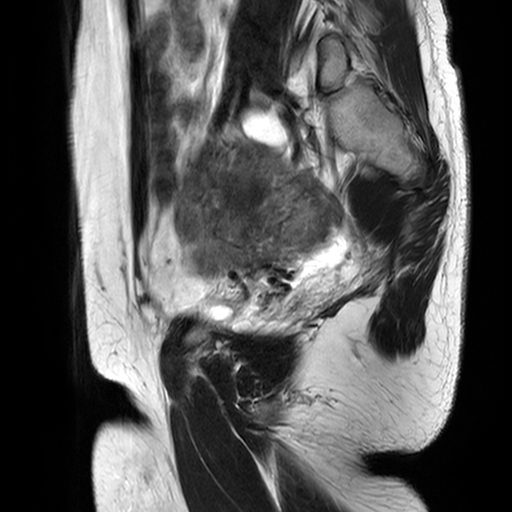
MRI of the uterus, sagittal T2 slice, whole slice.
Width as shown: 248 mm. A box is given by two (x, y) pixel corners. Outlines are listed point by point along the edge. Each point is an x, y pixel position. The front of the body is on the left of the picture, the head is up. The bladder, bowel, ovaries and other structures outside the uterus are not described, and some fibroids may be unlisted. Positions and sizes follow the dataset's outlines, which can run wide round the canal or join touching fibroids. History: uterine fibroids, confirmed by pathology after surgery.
The slice passes through the lateral part of the uterus, away from the endometrium.
The uterus with any fibroids occupies box (173, 137)-(343, 277).